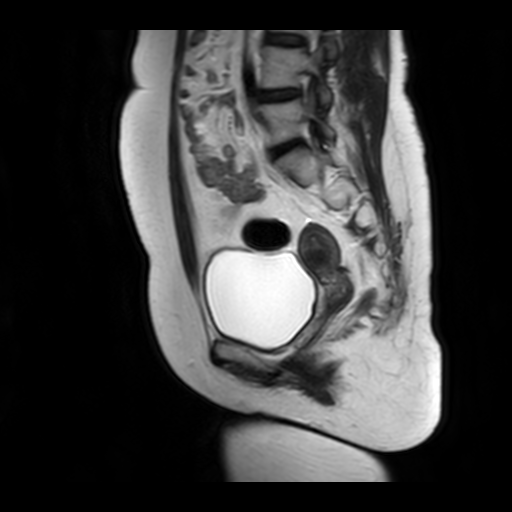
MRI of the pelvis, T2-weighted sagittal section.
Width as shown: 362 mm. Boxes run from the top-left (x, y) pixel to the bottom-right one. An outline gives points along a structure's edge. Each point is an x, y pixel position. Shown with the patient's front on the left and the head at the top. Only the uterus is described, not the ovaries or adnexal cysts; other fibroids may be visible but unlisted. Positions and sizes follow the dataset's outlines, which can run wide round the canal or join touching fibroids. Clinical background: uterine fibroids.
This image runs through the myometrium, at the margin of the endometrial canal. A 14 x 11 mm intramural fibroid is seen in the anterior uterine body at (316, 258). It is hypointense to the myometrium on T2.